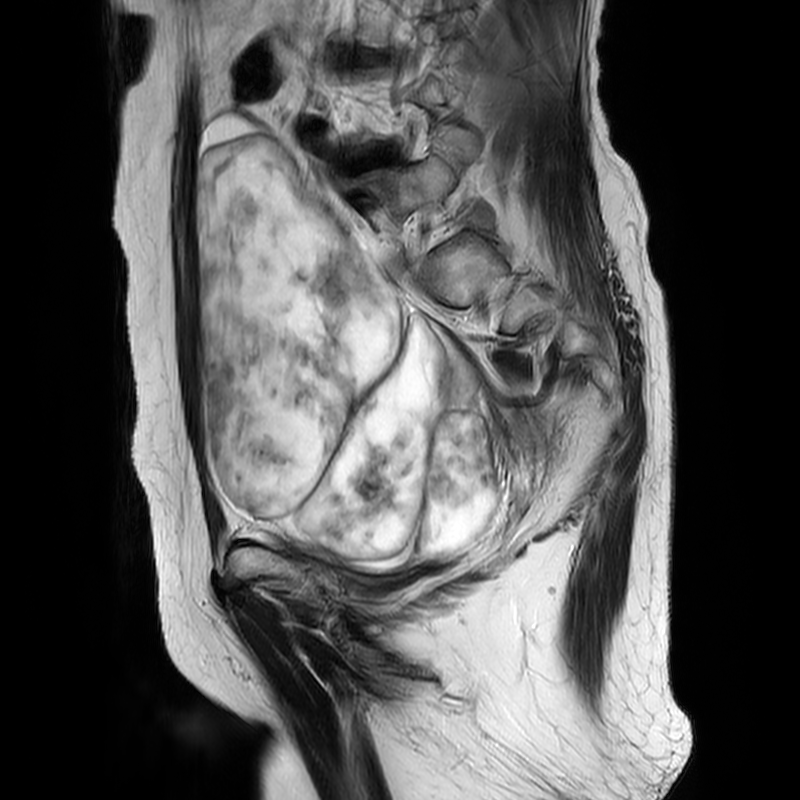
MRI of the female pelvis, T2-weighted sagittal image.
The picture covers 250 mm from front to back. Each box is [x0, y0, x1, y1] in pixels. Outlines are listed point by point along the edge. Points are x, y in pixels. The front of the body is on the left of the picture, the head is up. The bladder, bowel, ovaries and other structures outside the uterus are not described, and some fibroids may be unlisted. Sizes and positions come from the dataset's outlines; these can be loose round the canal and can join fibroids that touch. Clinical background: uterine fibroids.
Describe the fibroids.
A 156 x 89 mm fibroid is seen. It has heterogeneous T2 signal.
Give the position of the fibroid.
Box [199, 112, 515, 569].
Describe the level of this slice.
This image runs through fibroid tissue at the edge of the uterus.